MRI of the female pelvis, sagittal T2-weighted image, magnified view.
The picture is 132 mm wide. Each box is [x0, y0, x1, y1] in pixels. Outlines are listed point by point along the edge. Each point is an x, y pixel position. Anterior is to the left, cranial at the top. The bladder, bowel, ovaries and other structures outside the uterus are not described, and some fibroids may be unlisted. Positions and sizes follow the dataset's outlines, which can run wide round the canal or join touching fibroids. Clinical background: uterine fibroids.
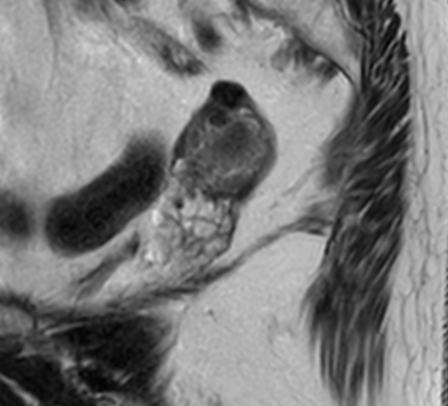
The slice passes through the lateral part of the uterus. This slice shows at least two leiomyomas. Leiomyoma 1: 12 x 7 mm, subserosal, T2 hypointense to the myometrium. Leiomyoma 2: 6 x 4 mm, intramural. More than half of leiomyoma 1 projects beyond the myometrium.
Whole uterus: box [175, 79, 276, 194].
Leiomyoma 1 occupies box [212, 79, 248, 105].
Leiomyoma 2 lies at box [212, 113, 231, 127].